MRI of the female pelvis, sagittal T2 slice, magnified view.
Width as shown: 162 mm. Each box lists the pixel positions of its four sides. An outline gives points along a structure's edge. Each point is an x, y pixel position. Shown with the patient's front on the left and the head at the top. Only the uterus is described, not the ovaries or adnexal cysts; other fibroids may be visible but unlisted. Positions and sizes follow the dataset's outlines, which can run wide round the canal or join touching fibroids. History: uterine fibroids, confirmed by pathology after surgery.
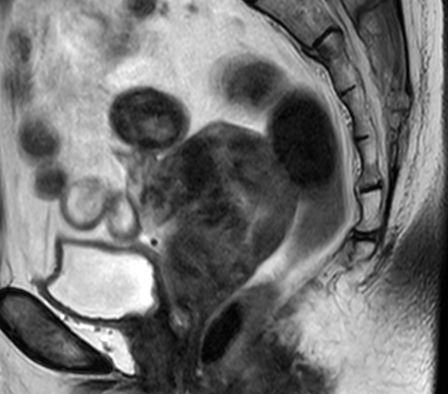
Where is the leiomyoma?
Box left=140, top=122, right=297, bottom=258.
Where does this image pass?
Level: through the lateral part of the uterus, away from the endometrium.
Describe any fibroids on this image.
There is a 57 x 49 mm leiomyoma. It is heterogeneous on T2, with areas of lower and higher signal.